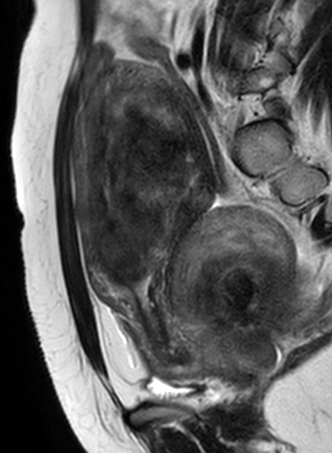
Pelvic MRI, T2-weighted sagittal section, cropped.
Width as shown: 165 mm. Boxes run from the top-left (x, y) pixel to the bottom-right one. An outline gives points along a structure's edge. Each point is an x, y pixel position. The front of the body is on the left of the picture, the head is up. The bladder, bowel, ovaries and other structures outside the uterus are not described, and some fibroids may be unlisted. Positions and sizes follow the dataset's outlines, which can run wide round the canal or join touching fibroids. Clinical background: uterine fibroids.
The plane lies through the body of the uterus and its endometrium. A fibroid in the posterior uterine body measures 96 x 57 mm.